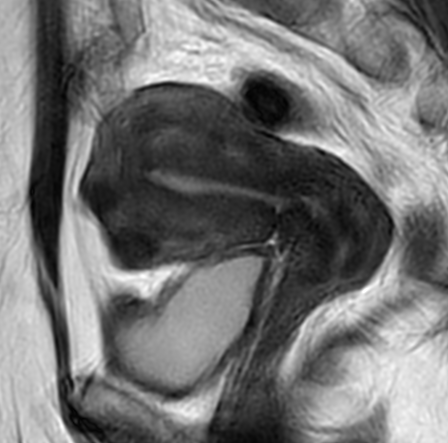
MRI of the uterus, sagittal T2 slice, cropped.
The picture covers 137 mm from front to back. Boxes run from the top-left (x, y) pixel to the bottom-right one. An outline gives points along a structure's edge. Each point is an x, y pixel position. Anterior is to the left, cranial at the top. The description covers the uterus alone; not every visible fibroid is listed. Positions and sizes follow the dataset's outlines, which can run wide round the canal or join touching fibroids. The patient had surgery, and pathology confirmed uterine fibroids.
Level: through the endometrial and endocervical canals. Two leiomyomas are recorded on this image. Leiomyoma 1: 1.4 x 1.2 cm, intramural/subserosal, in the anterior fundus. Leiomyoma 2: 1.1 x 1.0 cm, intramural/subserosal, in the anterior fundus. Both are T2 hypointense to the myometrium. The endometrium is about 5 mm thick on this image.
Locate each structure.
The uterus with any fibroids lies at box (81, 86) to (382, 284).
Endometrium: outline 157,169 283,198 285,204 280,211 276,211 272,203 242,194 182,193 151,179 149,174.
The endocervical canal is seen at outline 304,198 317,199 334,226 338,235 346,240 348,244 346,258 338,269 333,268 331,264 333,258 337,254 338,244 336,232 331,223 320,211 315,216 313,215 312,208 304,202.
Leiomyoma 1: box (113, 230) to (157, 266).
Leiomyoma 2 occupies box (86, 180) to (114, 213).